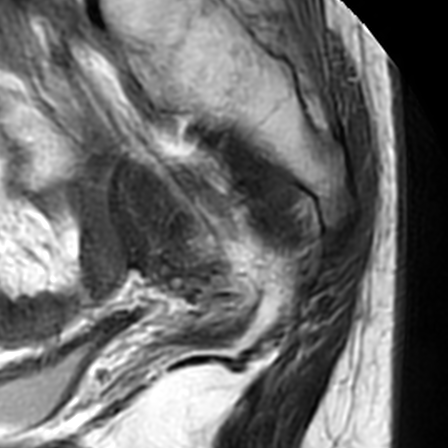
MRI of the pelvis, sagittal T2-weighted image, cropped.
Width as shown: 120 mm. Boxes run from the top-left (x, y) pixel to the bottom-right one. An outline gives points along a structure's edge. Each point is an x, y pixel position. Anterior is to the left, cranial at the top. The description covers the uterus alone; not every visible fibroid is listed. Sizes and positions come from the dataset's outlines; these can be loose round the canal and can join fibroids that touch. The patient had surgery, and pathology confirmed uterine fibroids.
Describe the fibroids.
An intramural fibroid at (182, 224) measures 9 x 8 mm. It is T2 isointense to the myometrium.
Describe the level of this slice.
The slice passes through the lateral part of the uterus.
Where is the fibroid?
Box (165, 210) to (197, 239).